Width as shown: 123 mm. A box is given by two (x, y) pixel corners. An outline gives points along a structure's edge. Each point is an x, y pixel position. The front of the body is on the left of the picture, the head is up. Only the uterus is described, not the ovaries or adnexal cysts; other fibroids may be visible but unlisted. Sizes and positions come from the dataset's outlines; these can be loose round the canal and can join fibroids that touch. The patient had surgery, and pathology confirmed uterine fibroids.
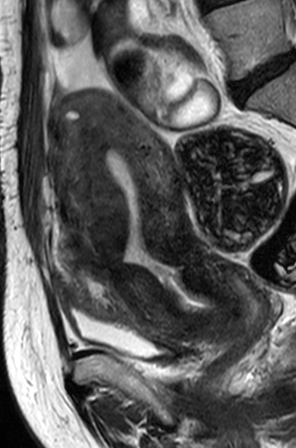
MRI of the uterus, T2-weighted sagittal section, close-up.
Findings: Level: through the endometrial canal. A myoma in the anterior uterine body at (74, 248) measures 15 x 13 mm. This slice cuts it off-center. It is about isointense to the myometrium on T2. The endometrium is about 7 mm thick on this image.
Impression: Uterine myoma, 15 x 13 mm in this plane.